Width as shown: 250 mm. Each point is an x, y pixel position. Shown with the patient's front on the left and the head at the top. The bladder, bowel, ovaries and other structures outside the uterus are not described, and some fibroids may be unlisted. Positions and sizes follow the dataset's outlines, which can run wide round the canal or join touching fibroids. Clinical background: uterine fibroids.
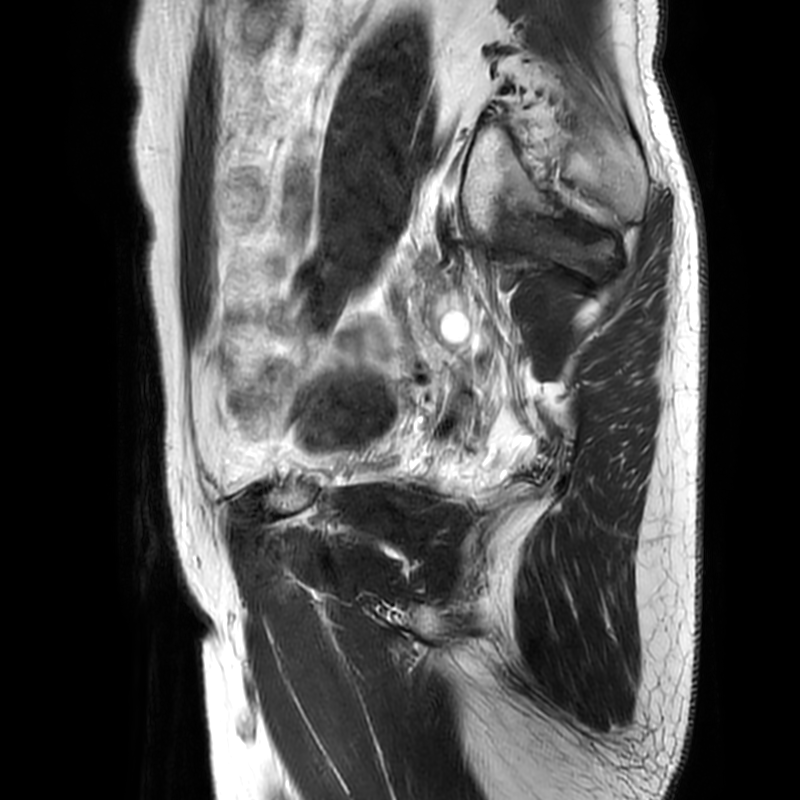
MRI of the pelvis, sagittal T2 slice.
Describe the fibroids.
There is a 3.6 x 2.7 cm myoma. On T2 it is hypointense relative to the myometrium.
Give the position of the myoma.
(347, 409).
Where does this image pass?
The slice passes through fibroid tissue at the edge of the uterus.